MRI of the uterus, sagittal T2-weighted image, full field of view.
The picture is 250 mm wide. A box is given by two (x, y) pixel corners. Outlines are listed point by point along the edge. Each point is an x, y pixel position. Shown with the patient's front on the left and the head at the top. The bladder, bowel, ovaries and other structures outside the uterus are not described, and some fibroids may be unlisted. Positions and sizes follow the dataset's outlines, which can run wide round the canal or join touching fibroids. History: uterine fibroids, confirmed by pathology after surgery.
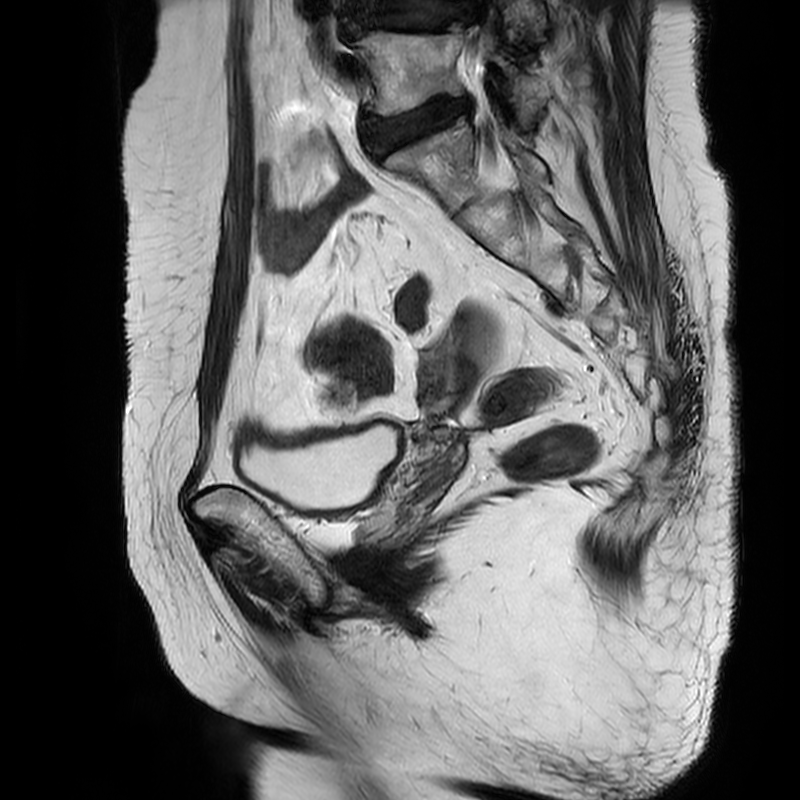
The slice passes through the lateral part of the uterus.
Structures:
- Whole uterus: outline (462, 300) (475, 301) (503, 321) (505, 359) (479, 383) (460, 412) (444, 421) (432, 420) (416, 400) (418, 349) (449, 326)